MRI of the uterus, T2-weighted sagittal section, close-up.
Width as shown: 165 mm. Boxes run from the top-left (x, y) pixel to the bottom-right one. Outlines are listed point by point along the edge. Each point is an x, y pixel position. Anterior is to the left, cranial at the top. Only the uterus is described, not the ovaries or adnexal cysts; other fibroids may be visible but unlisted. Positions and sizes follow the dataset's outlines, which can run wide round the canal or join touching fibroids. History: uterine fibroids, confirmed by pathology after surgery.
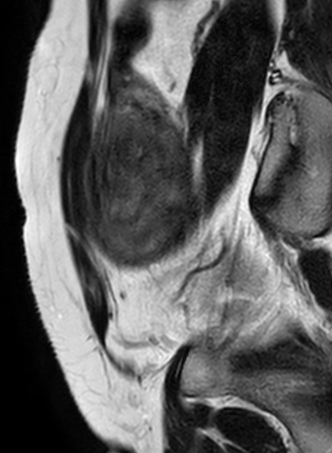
Level: through the lateral part of the uterus. A leiomyoma measures 6.2 x 4.2 cm. It is T2 isointense to the myometrium.